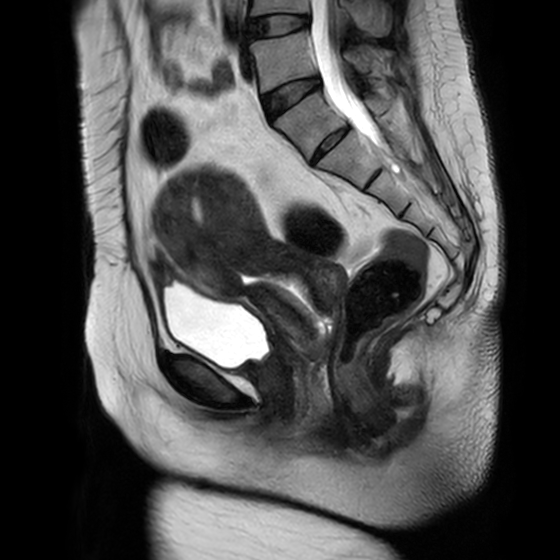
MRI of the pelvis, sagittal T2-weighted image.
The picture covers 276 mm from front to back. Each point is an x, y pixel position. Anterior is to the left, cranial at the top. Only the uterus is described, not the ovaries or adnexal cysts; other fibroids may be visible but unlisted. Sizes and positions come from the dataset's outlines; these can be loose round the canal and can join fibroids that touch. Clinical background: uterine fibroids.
This image runs through the endometrial and endocervical canals. The uterus lies anteverted. At least three nabothian cysts are seen, the largest 7 mm.
On this image:
- Myometrium: (233, 235)
- Endocervical canal: (294, 288)
- Endometrial canal: (196, 205)
- Nabothian cyst 1: (321, 324)
- Nabothian cyst 2: (327, 320)
- Nabothian cyst 3: (329, 327)